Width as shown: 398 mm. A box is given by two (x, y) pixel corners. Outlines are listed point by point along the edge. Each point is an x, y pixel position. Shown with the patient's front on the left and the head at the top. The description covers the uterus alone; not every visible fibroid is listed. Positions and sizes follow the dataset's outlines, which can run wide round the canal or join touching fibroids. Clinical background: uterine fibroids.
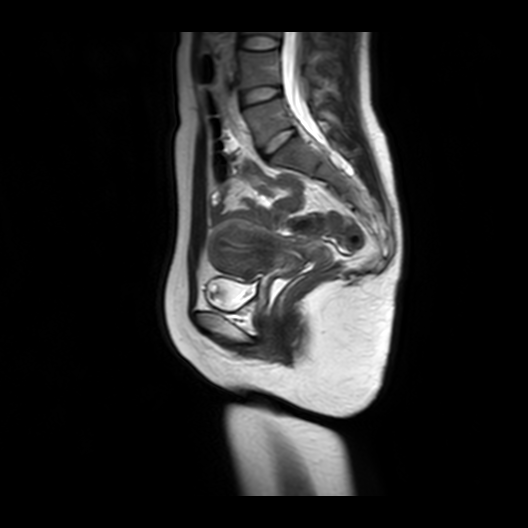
MRI of the female pelvis, sagittal T2 slice, full field of view.
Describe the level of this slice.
This image runs through the endometrial and endocervical canals.
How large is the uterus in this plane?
In this plane the uterus measures 92 x 44 mm, fibroids included.
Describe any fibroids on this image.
There is a 10 x 8 mm intramural/subserosal fibroid in the anterior uterine body at (249, 273). It bulges the serosal contour. The distance from it to the endometrium is 12 mm. It is T2 hypointense to the myometrium.
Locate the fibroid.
Box (243, 268)-(255, 278).